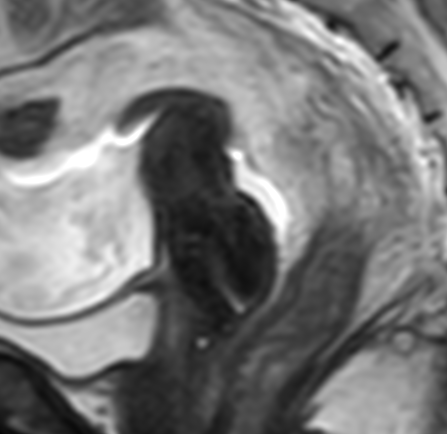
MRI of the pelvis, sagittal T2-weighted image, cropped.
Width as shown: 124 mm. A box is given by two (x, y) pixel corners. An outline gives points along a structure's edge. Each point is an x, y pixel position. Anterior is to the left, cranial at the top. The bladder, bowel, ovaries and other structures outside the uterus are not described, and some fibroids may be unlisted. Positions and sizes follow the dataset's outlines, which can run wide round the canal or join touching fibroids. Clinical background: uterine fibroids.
The slice passes through the uterine canal. A 3 mm nabothian cyst is seen.
The uterus with any fibroids occupies outline (174, 103) (216, 122) (230, 180) (261, 209) (274, 237) (264, 287) (227, 322) (209, 319) (177, 280) (140, 177) (145, 135).
The uterine canal lies at outline (211, 253) (222, 269) (222, 280) (224, 285) (230, 290) (230, 293) (243, 303) (240, 303) (235, 308) (235, 311) (222, 287) (222, 274).
The nabothian cyst occupies box (237, 305)-(244, 312).